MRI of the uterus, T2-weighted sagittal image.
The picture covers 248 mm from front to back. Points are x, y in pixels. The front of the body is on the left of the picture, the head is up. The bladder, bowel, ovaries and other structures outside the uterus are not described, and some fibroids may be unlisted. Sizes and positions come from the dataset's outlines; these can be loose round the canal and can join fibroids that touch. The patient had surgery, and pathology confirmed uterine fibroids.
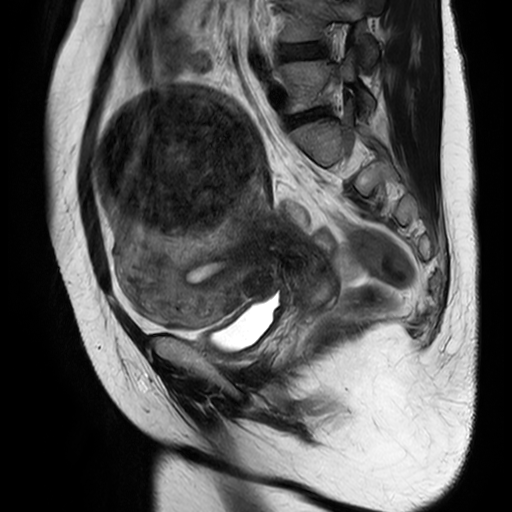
The plane lies through the body of the uterus and its endometrium. At least two leiomyomas are seen. Leiomyoma 1: 7.2 x 7.0 cm, intramural. Leiomyoma 2: 1.6 x 1.2 cm, intramural/subserosal, low in the anterior body, near the isthmus. Both are hypointense to the myometrium on T2.
[{"name": "myometrium", "at": "(150, 265)"}, {"name": "endometrial canal", "at": "(199, 273)"}, {"name": "leiomyoma 1", "at": "(185, 146)"}, {"name": "leiomyoma 2", "at": "(256, 283)"}]